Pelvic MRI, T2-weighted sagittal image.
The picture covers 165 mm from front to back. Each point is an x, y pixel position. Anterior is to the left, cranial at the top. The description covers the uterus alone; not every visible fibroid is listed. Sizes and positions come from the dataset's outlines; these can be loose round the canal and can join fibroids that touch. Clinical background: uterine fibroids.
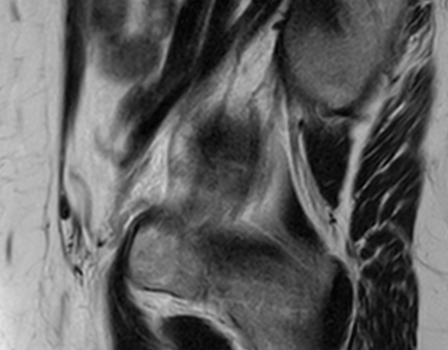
This image runs through a fibroid, away from the endometrium. A 25 x 20 mm myoma is seen at (224, 143). This slice cuts it off-center. On T2 it is hypointense relative to the myometrium.